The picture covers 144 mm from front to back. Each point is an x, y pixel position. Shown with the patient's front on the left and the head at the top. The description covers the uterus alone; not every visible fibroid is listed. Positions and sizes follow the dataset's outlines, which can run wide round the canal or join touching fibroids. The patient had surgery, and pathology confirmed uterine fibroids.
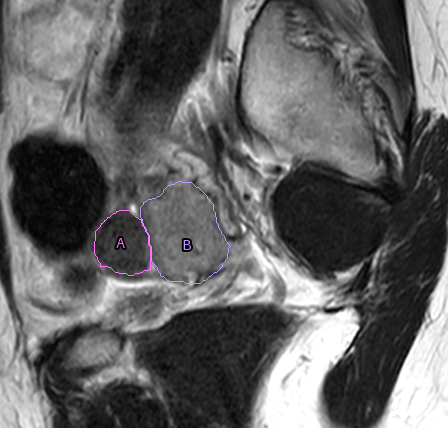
MRI of the female pelvis, sagittal T2 slice, with some structures outlined and lettered.
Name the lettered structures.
A: fibroid
B: myometrium
Level: through the lateral part of the uterus, away from the endometrium. There is a 2.2 x 1.9 cm subserosal fibroid at (121, 243). On T2 it is hypointense relative to the myometrium.